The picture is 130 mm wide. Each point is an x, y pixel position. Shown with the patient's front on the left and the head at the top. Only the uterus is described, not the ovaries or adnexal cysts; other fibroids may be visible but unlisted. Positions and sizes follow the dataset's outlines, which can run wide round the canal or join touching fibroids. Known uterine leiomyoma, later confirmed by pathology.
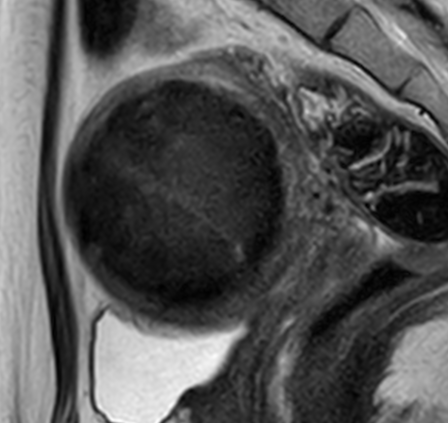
MRI of the pelvis, sagittal T2 slice, close-up.
The plane lies through the lateral part of the uterus, away from the endometrium. A 64 x 60 mm leiomyoma is seen. It is hypointense to the myometrium on T2.
The myometrium lies at (316, 224).
The leiomyoma lies at (182, 192).